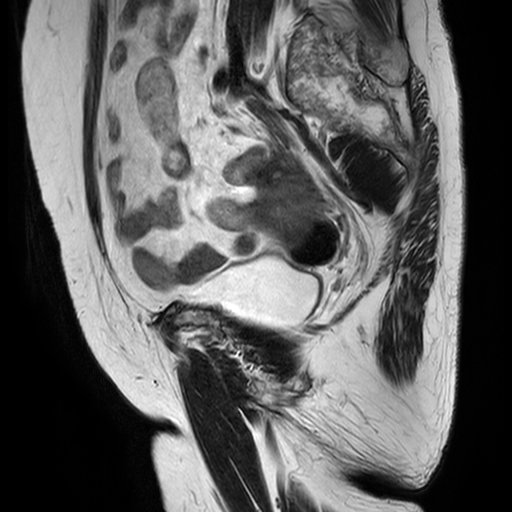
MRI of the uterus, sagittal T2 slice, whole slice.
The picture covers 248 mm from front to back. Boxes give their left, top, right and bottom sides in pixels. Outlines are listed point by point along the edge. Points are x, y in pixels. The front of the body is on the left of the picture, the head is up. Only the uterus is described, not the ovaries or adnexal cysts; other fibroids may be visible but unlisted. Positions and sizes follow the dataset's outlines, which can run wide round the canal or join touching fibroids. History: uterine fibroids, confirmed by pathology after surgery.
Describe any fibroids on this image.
A 25 x 19 mm subserosal fibroid is seen at (318, 247). It is mostly exophytic. It is hypointense to the myometrium on T2.
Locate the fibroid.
Box left=291, top=222, right=334, bottom=265.
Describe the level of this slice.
This image runs through the lateral part of the uterus, away from the endometrium.